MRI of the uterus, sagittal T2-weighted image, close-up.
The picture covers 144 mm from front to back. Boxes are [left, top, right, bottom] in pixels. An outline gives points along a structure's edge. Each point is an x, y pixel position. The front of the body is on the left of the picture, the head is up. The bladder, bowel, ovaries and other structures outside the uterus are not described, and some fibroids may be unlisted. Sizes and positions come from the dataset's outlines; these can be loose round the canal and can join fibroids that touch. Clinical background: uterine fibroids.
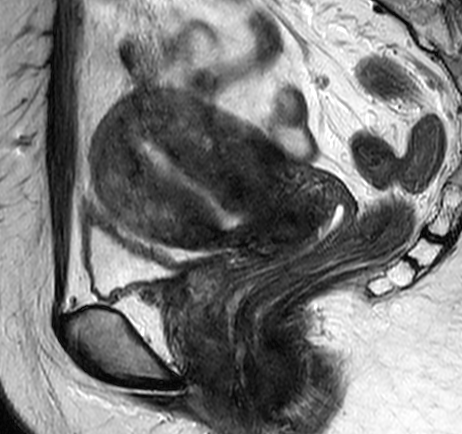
Level: through the endometrial canal. Endometrial thickness is about 4 mm here.
The uterus is seen at box [88, 90, 339, 250].
The endometrium lies at outline 140,141 147,142 158,150 166,158 172,169 210,193 226,212 246,214 246,216 237,225 230,228 222,228 210,204 187,185 158,170 140,144.